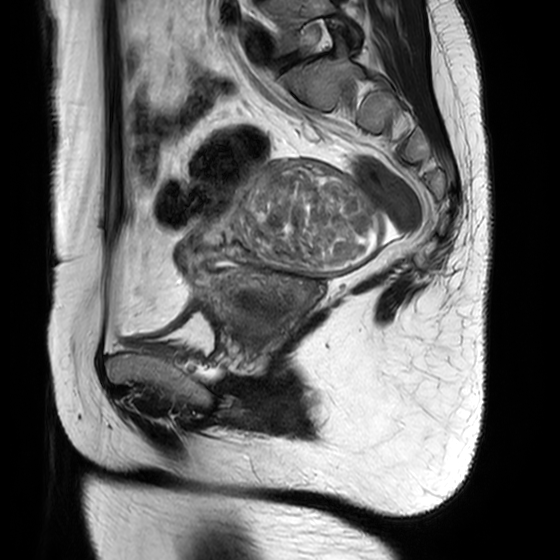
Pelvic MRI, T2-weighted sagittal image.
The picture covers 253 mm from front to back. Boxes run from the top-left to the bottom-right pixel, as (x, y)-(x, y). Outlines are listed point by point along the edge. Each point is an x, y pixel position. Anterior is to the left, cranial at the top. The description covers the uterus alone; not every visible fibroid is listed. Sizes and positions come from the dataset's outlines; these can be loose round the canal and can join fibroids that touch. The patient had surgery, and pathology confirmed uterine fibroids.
The plane lies through the lateral part of the uterus. A leiomyoma measures 65 x 52 mm. It has heterogeneous T2 signal.
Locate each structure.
The uterus with any fibroids is seen at box (174, 155)-(377, 345).
The leiomyoma lies at box (234, 155)-(377, 270).